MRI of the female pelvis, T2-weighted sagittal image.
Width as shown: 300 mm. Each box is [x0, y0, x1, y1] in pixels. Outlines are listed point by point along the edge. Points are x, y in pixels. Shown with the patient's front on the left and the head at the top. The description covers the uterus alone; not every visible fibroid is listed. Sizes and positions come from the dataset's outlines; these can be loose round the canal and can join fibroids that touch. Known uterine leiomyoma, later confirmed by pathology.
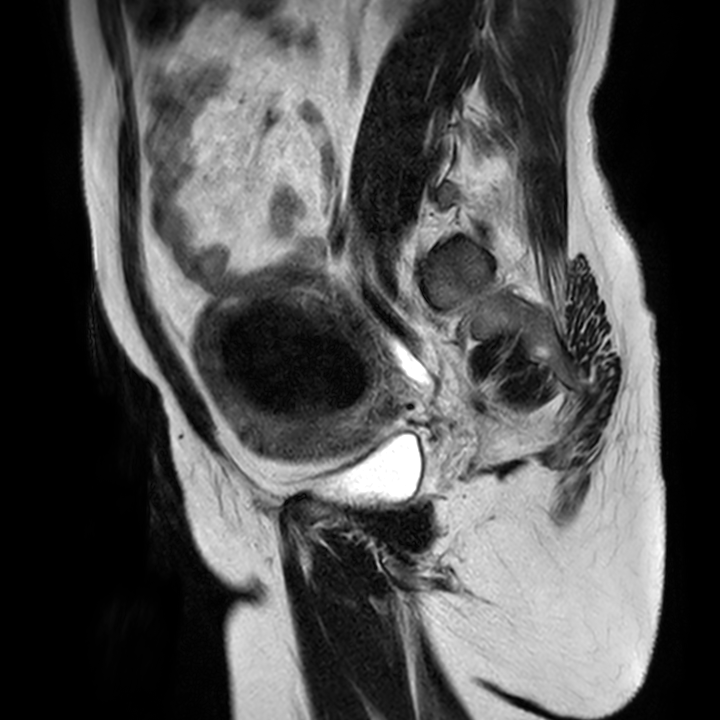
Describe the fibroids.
A 65 x 46 mm fibroid is seen. This slice cuts it off-center. It is hypointense to the myometrium on T2.
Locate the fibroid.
Box [220, 306, 365, 418].
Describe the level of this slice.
The slice passes through the lateral part of the uterus, away from the endometrium.